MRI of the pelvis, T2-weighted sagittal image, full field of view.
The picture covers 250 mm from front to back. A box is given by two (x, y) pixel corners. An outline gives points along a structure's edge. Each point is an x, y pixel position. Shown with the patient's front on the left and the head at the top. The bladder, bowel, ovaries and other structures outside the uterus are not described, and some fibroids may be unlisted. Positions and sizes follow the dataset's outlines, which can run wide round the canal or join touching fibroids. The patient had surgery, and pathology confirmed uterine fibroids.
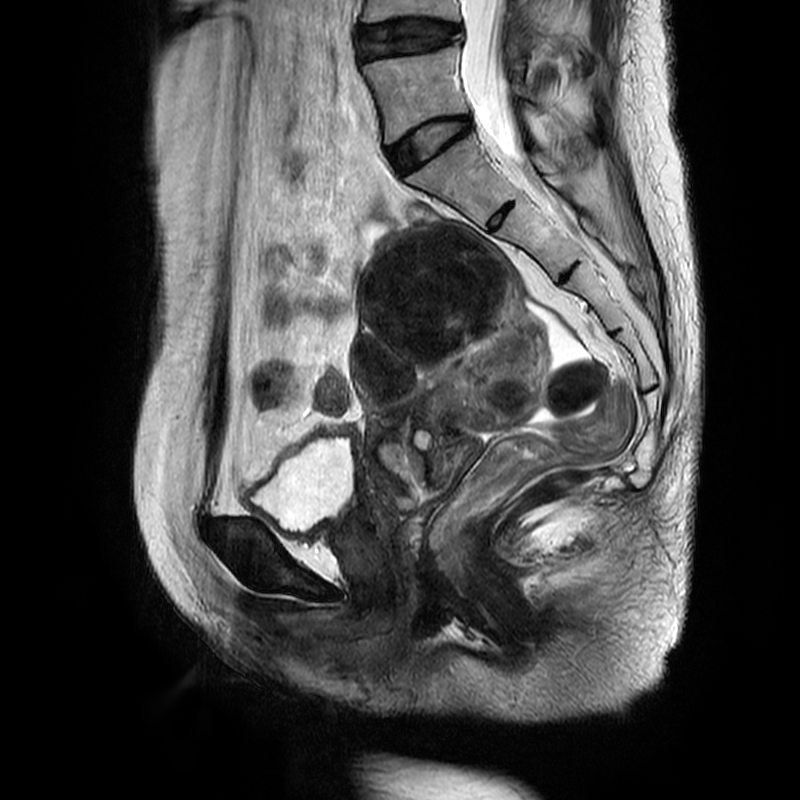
This image runs through the cervix and its canal but beside the endometrium. This slice shows at least two fibroids. Fibroid 1: 62 x 44 mm, intramural/subserosal. Fibroid 2: 14 x 10 mm. Both are T2 hypointense to the myometrium. Fibroid 1 lies mostly within the myometrium and has a subserosal part. There is a nabothian cyst of 7 mm.
Structures:
- Whole uterus: outline (438, 222) (465, 224) (508, 262) (542, 331) (547, 373) (540, 405) (514, 427) (470, 431) (457, 424) (468, 439) (463, 456) (441, 488) (404, 513) (388, 503) (366, 460) (368, 413) (349, 358) (359, 279) (370, 257) (387, 239)
- Endocervical canal: outline (407, 419) (407, 441) (420, 458) (423, 484) (428, 491) (424, 501) (419, 501) (405, 480) (385, 465) (379, 456) (380, 450) (385, 445) (396, 443) (401, 438)
- Fibroid 1: outline (440, 225) (468, 228) (501, 261) (507, 274) (501, 316) (469, 350) (419, 368) (407, 396) (377, 403) (349, 371) (363, 279) (398, 243)
- Fibroid 2: outline (504, 381) (521, 382) (528, 388) (527, 400) (518, 409) (504, 409) (488, 400) (488, 390)
- Nabothian cyst: box (414, 430)-(432, 449)